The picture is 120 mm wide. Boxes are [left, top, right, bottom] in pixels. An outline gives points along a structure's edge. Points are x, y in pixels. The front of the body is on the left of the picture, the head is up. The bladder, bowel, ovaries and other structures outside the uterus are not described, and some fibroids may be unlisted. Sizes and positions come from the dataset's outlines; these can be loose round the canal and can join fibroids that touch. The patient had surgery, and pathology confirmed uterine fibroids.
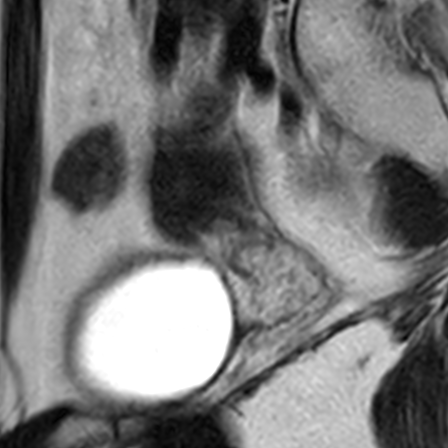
MRI of the female pelvis, sagittal T2 slice, close-up.
The plane lies through the lateral part of the uterus. There is a 22 x 17 mm leiomyoma. It is larger on neighboring slices. It is hypointense to the myometrium on T2.
[{"name": "whole uterus", "at": "box [143, 120, 264, 247]"}, {"name": "leiomyoma", "at": "box [160, 143, 239, 199]"}]